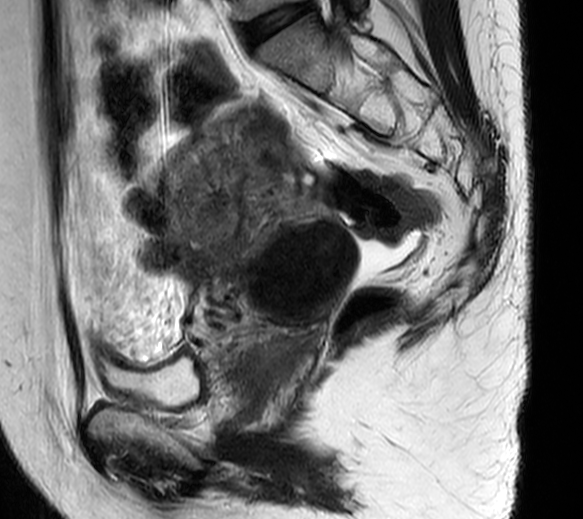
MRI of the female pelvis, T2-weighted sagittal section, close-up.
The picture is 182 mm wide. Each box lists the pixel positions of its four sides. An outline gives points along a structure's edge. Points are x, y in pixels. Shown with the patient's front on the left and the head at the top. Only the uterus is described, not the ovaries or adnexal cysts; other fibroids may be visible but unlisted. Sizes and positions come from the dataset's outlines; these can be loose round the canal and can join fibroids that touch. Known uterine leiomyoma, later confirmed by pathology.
Findings: The slice passes through the lateral part of the uterus. This slice shows at least three fibroids. Fibroid 1: 3.9 x 3.0 cm, subserosal, T2 hypointense to the myometrium. Fibroid 2: 1.4 x 0.9 cm, intramural. Fibroid 3: 1.2 x 1.0 cm, intramural/subserosal. Fibroid 1 is mostly exophytic.
Positions:
- Whole uterus: outline (239, 103) (280, 112) (296, 139) (317, 154) (334, 210) (359, 248) (360, 261) (333, 308) (308, 323) (269, 320) (241, 293) (211, 301) (204, 287) (178, 272) (145, 268) (141, 259) (163, 228) (163, 161)
- Fibroid 1: outline (320, 217) (345, 222) (354, 238) (360, 261) (353, 276) (323, 316) (302, 324) (267, 319) (243, 293) (247, 268) (283, 226)
- Fibroid 2: outline (215, 193) (226, 195) (231, 207) (212, 223) (197, 228) (191, 221) (194, 202) (202, 196)
- Fibroid 3: outline (155, 240) (167, 240) (176, 246) (179, 259) (173, 267) (165, 270) (145, 268) (141, 252) (145, 245)
Impression: Multiple uterine fibroids, the largest 3.9 x 3.0 cm in this plane.